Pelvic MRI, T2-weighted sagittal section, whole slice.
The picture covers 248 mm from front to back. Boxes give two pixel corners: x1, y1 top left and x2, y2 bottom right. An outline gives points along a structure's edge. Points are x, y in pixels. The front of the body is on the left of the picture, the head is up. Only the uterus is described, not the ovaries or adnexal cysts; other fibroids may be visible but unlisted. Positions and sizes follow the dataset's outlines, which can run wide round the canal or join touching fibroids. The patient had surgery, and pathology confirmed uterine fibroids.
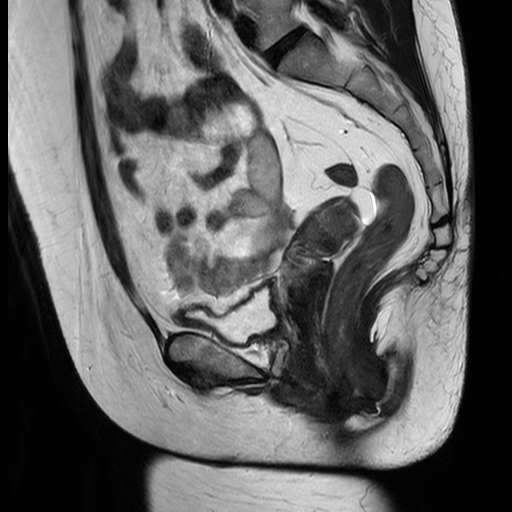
The slice passes through the lateral part of the uterus. A myoma measures 9 x 7 mm.
[{"name": "uterus", "at": "box x1=279 y1=198 x2=360 y2=304"}, {"name": "myoma", "at": "box x1=320 y1=237 x2=335 y2=251"}]